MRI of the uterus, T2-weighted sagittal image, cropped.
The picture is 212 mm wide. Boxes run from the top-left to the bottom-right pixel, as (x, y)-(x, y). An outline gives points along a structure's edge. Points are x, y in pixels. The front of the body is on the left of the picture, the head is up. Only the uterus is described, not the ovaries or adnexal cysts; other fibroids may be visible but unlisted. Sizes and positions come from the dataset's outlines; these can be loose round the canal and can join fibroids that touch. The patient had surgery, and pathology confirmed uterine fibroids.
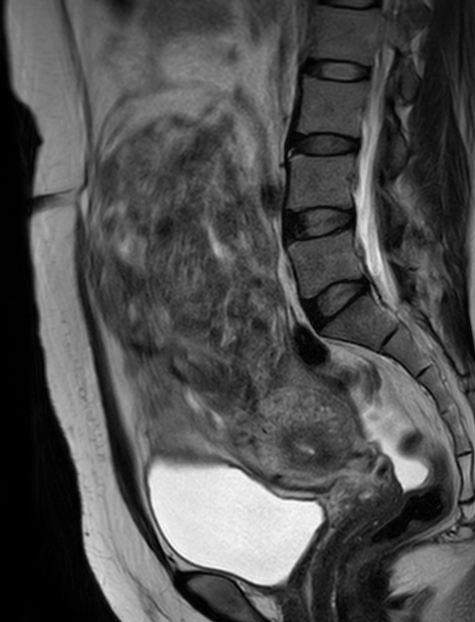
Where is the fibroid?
Box (87, 80)-(291, 458).
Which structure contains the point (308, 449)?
Endometrial canal.
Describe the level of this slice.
The plane lies through the myometrium, at the margin of the endometrial canal.
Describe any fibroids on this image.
A 17.2 x 8.6 cm subserosal fibroid is seen off the fundus. More than half of it projects beyond the myometrium. It is about isointense to the myometrium on T2.